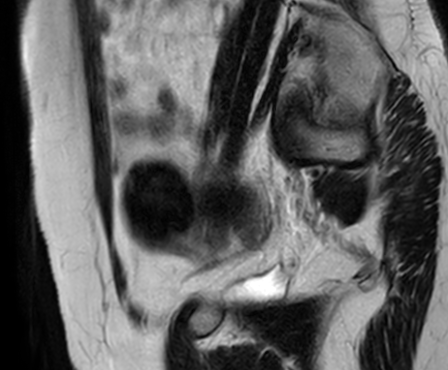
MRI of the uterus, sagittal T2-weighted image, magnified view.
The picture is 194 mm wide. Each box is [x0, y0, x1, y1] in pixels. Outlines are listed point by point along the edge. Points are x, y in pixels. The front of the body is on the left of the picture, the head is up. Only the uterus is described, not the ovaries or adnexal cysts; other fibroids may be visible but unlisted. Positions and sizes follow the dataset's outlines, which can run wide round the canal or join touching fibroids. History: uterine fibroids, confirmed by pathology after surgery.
The slice passes through the lateral part of the uterus. Two leiomyomas are recorded on this image. Leiomyoma 1: 36 x 30 mm, intramural/subserosal. Leiomyoma 2: 24 x 20 mm. Both are hypointense to the myometrium on T2.
[{"name": "uterus with any fibroids", "at": "outline 137,159 171,159 191,178 202,163 226,164 247,178 267,202 272,230 257,250 233,234 226,248 197,261 139,243 128,231 120,209 122,181"}, {"name": "leiomyoma 1", "at": "outline 149,164 166,165 179,173 190,193 196,216 189,227 169,234 165,243 153,243 136,235 130,227 124,203 131,173 137,165"}, {"name": "leiomyoma 2", "at": "outline 214,184 242,186 250,191 239,219 224,224 211,224 203,218 199,199 202,191"}]